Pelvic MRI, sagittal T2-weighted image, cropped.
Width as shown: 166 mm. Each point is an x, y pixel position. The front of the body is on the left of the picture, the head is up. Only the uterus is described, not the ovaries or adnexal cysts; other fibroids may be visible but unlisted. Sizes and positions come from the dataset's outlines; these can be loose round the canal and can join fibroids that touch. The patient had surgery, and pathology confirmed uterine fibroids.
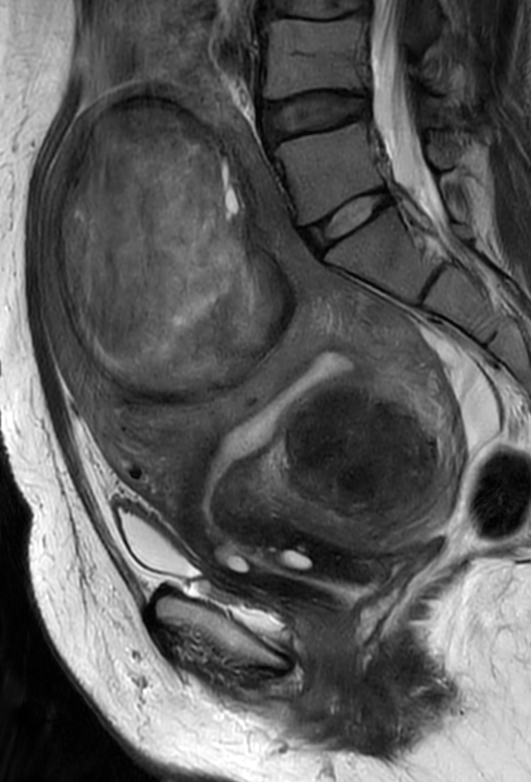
Level: along the endocervical canal and up the endometrial canal. Two leiomyomas are recorded on this image. Leiomyoma 1 at (171, 287): 98 x 68 mm, intramural, reaching the serosa, heterogeneous T2 signal. Leiomyoma 2 at (357, 455): 48 x 40 mm, in the posterior body, T2 hypointense to the myometrium. There are nabothian cysts, up to 10 mm.